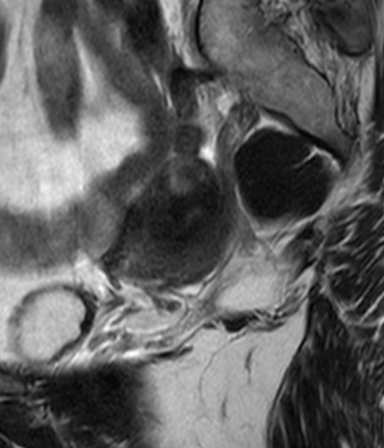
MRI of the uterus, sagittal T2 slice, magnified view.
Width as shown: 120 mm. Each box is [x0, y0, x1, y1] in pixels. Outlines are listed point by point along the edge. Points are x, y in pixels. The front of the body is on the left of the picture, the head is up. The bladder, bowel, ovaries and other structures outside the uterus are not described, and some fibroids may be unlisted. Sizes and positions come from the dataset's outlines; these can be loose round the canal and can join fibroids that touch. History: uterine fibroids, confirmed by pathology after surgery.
This image runs through the myometrium, at the margin of the endometrial canal.
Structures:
- Whole uterus: box [99, 158, 235, 288]
- Endometrial canal: outline 196,208 197,208 197,210 194,213 193,213 188,217 188,221 186,221 186,216 188,214 188,213